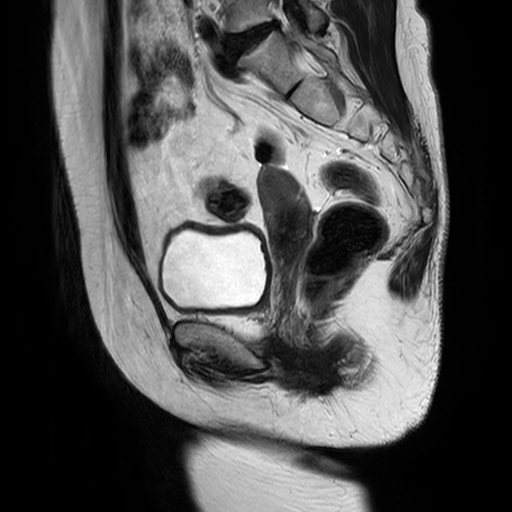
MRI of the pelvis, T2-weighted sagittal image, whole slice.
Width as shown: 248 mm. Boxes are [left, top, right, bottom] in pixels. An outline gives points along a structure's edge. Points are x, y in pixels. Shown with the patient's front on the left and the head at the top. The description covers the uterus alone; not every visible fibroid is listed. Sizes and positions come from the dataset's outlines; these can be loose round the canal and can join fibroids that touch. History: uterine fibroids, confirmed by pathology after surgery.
Level: through the myometrium, with the endometrium out of plane.
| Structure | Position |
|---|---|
| uterus with any fibroids | outline 264,166 281,169 298,182 309,207 309,243 290,264 278,262 272,250 258,188 |